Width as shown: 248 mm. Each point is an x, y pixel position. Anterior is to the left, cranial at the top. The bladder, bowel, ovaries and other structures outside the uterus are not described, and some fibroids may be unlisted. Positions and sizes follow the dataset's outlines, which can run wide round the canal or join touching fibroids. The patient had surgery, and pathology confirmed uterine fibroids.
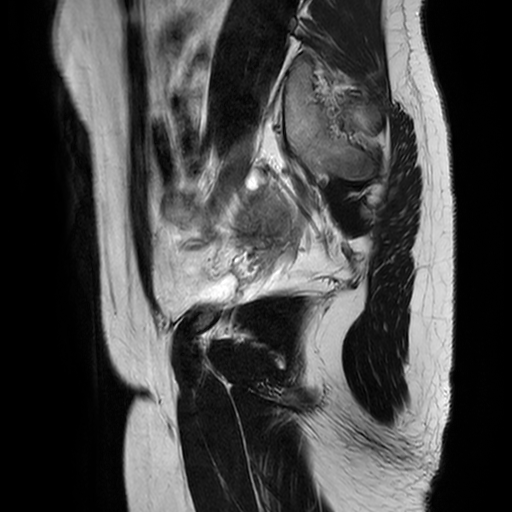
MRI of the uterus, T2-weighted sagittal image.
The plane lies through the lateral part of the uterus, away from the endometrium.
On this image:
- Myometrium: (262, 222)